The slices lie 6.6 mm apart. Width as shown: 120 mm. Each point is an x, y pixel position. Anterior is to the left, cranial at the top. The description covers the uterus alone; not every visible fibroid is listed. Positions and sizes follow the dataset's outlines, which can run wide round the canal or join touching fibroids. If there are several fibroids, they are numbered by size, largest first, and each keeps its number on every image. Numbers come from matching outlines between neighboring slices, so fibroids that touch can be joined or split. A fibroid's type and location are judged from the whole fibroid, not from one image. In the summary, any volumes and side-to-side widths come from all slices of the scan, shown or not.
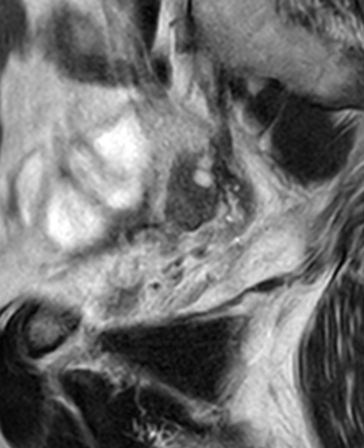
MRI of the uterus: 12 sagittal T2 slices, from the patient's left to right.
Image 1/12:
The plane lies through the left lateral part of the uterus.
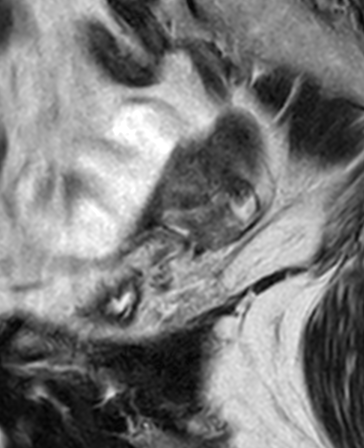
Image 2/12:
This image runs through the left lateral part of the uterus, away from the endometrium.
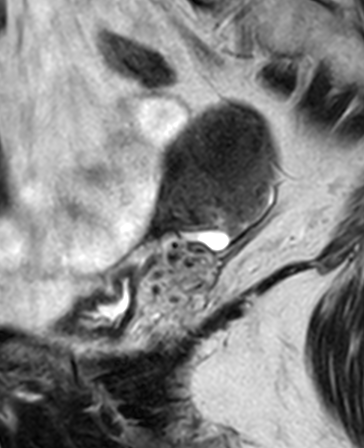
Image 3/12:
This image runs through the left lateral part of the uterus, away from the endometrium. At least one fibroid is seen. Fibroid 1 at (223, 142): 25 x 23 mm, intramural, at the left lateral fundus, T2 hypointense to the myometrium.
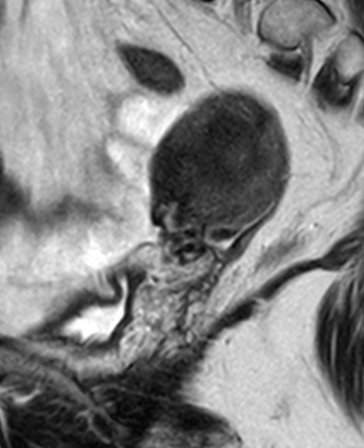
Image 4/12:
The slice passes through the left lateral part of the uterus, away from the endometrium. One fibroid is recorded on this image. Fibroid 1 at (232, 140): 25 x 16 mm, intramural, at the left lateral fundus, T2 hypointense to the myometrium.
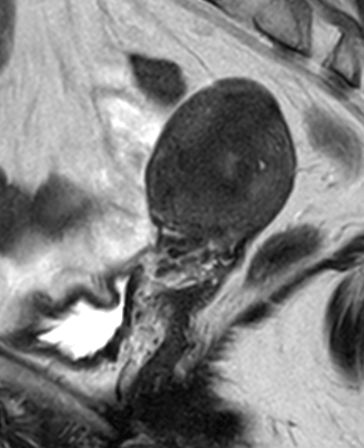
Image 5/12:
This image runs through the endometrial canal.
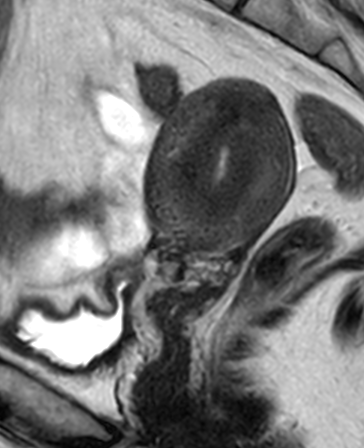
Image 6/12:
This image runs through the edge of the endometrial canal.
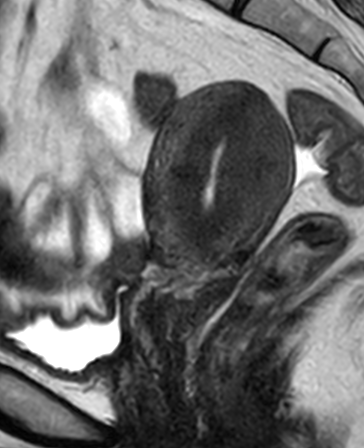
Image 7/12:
This image runs through the body of the uterus and its endometrium.
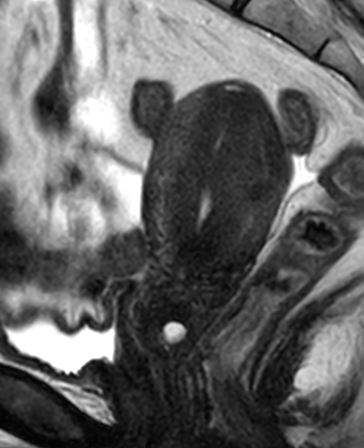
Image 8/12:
The plane lies through the endometrial canal. At least one fibroid is seen. Fibroid 2 at (262, 190): 11 x 10 mm, intramural, high in the posterior body, near the fundus, T2 isointense to the myometrium. There is a nabothian cyst of 8 mm.
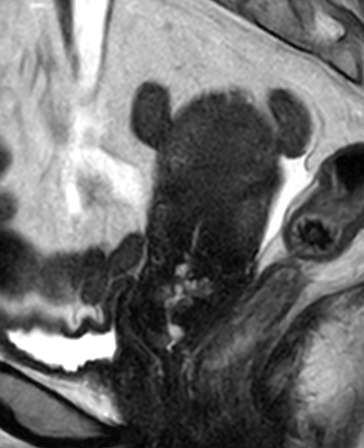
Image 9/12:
Level: along the endocervical canal and up the endometrial canal. At least one fibroid is seen. Fibroid 4 at (174, 189): 8 x 7 mm, intramural, in the anterior uterine body.
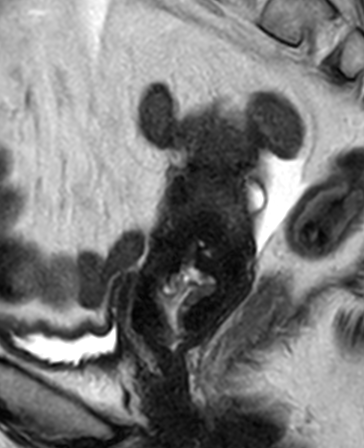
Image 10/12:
The slice passes through the cervix and its canal but beside the endometrium. This slice shows at least two fibroids. Fibroid 3 at (164, 235): 11 x 7 mm, intramural, low in the anterior body, near the isthmus. Fibroid 4 at (175, 192): 9 x 7 mm, intramural, in the anterior body.
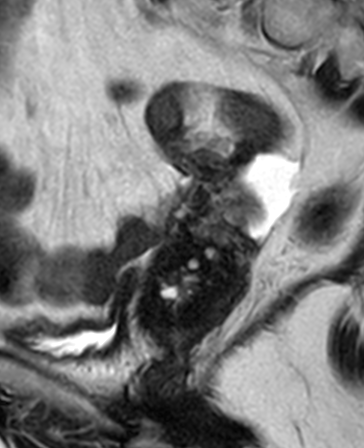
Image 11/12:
The slice passes through the cervix, with little or none of the uterine body in plane. There are nabothian cysts, up to 6 mm.
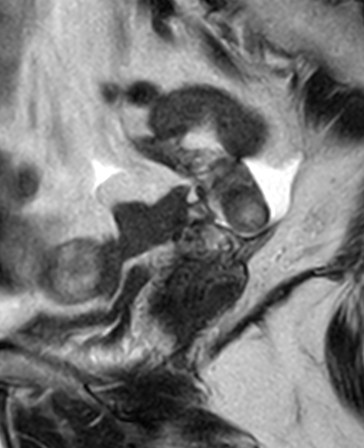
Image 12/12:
The plane lies through the cervix.
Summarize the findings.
With any fibroids the uterus measures about 91 x 44 x 79 mm (two sagittal diameters x width) and 140 mL. At least four fibroids are recorded. Fibroid 1, the largest (image 3): 25 x 23 mm, intramural, at the left lateral fundus, T2 hypointense to the myometrium. Fibroid 2 (image 8): 11 x 10 mm, intramural, high in the posterior body, near the fundus, T2 isointense to the myometrium. Fibroid 3 (image 10): 11 x 7 mm, intramural, low in the anterior body, near the isthmus. The fibroids together take up about 6 mL. Nabothian cysts are present, up to 8 mm. The diagnosis of leiomyoma was confirmed by pathology.